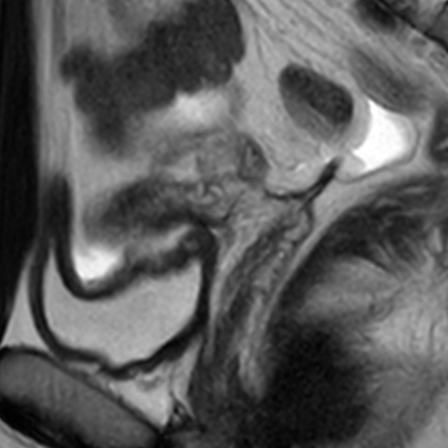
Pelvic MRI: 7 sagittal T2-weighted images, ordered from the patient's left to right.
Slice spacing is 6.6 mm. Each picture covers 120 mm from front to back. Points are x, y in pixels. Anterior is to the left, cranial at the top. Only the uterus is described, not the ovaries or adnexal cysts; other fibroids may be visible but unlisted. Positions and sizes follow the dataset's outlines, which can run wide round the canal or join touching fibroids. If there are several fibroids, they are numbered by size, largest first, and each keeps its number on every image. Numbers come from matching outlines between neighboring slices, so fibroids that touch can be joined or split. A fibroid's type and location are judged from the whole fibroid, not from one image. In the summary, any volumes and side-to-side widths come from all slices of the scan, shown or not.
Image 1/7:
The slice passes through the left lateral part of the uterus.
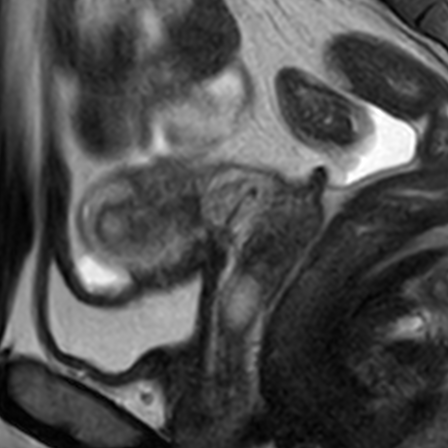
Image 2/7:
The plane lies through the edge of the endometrial canal. One leiomyoma is recorded on this image. Leiomyoma 4 at (189, 206): 6 x 5 mm, intramural. There is a nabothian cyst of 16 mm.
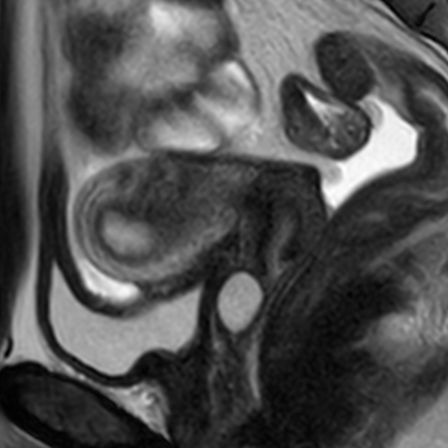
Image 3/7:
The plane lies through the endometrial and endocervical canals. This slice shows at least three leiomyomas. Leiomyoma 3 at (124, 174): 6 x 5 mm, intramural, high in the posterior body, near the fundus. Leiomyoma 5 at (310, 174): 6 x 4 mm, intramural/subserosal, in the posterior isthmus. Leiomyoma 7 at (158, 174): 5 x 4 mm, intramural, in the posterior uterine body. A 17 mm nabothian cyst is seen.
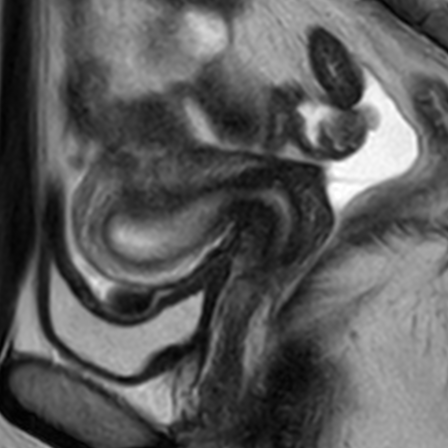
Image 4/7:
The plane lies through the endometrial and endocervical canals. Two leiomyomas are recorded on this image. Leiomyoma 1 at (123, 160): 8 x 6 mm, intramural, high in the posterior body, near the fundus. Leiomyoma 2 at (202, 156): 7 x 6 mm, intramural/subserosal, at the posterior isthmus.
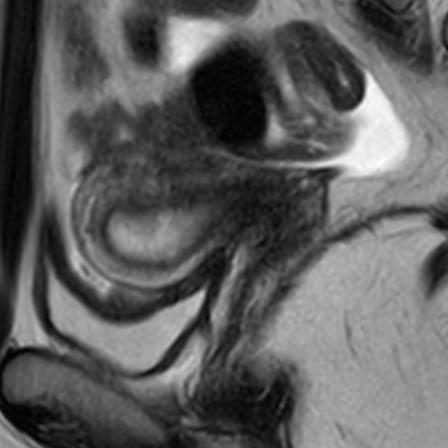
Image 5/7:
The plane lies through the body of the uterus and its endometrium. One leiomyoma is recorded on this image. Leiomyoma 6 at (119, 169): 6 x 4 mm, intramural, in the posterior body just below the fundus.
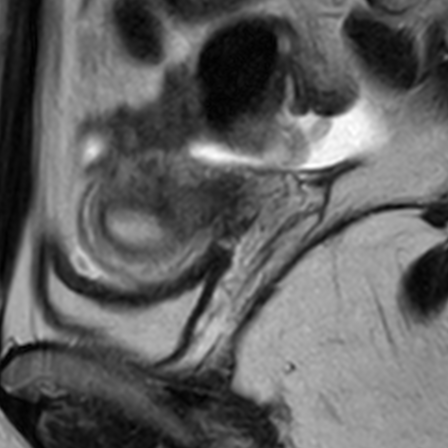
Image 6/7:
Level: through the endometrial canal.
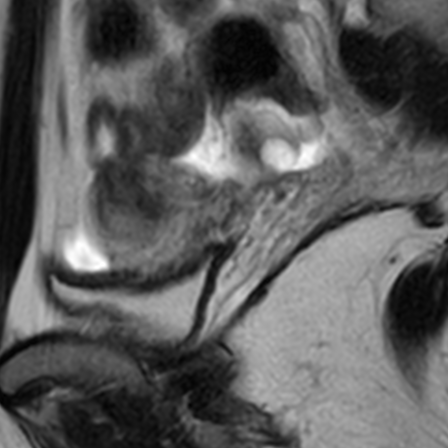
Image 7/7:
The plane lies through the right lateral part of the uterus, away from the endometrium.
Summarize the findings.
- Anteverted uterus.
- With any fibroids the uterus measures about 70 x 39 x 46 mm (two sagittal diameters x width) and 70 mL.
- There are at least seven leiomyomas.
- Leiomyoma 1, the largest (image 4): 8 x 6 mm, intramural, in the posterior body just below the fundus.
- Leiomyoma 2 (image 4): 7 x 6 mm, intramural/subserosal, at the posterior isthmus.
- Leiomyoma 3 (image 3): 6 x 5 mm, intramural, in the posterior body just below the fundus.
- Nabothian cysts are present, up to 17 mm.
- Pathology after surgery confirmed uterine fibroids.